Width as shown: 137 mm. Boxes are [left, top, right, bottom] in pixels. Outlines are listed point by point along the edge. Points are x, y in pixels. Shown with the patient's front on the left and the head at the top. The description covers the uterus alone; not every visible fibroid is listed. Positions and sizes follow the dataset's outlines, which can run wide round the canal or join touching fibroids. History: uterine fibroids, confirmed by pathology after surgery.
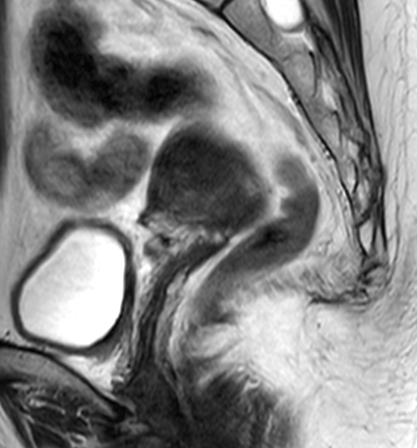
MRI of the female pelvis, T2-weighted sagittal section.
The slice passes through the lateral part of the uterus, away from the endometrium.
The uterus lies at outline 194,124 237,141 263,175 266,206 247,223 181,223 147,209 160,149.